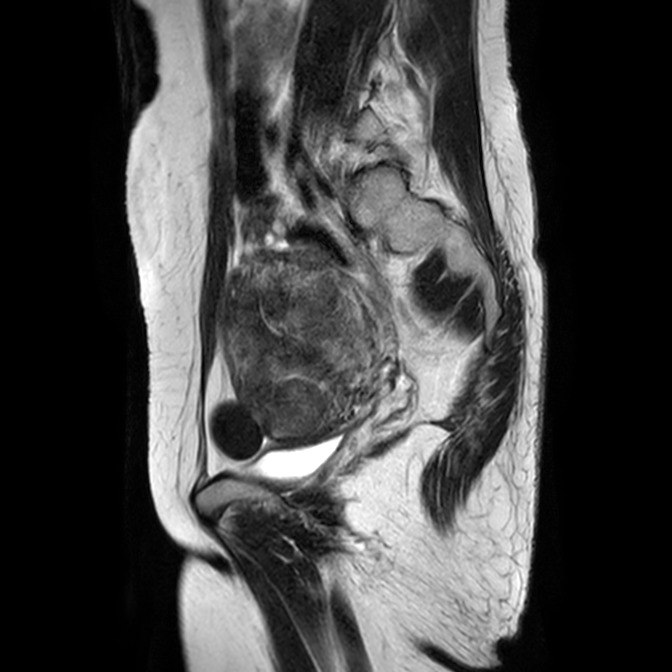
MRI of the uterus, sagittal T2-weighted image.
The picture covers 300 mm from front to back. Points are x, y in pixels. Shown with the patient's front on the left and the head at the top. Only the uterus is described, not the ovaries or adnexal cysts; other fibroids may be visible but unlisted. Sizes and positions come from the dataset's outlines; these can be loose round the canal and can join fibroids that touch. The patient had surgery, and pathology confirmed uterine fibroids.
The slice passes through the body of the uterus and its endometrium. Three fibroids are recorded on this image. Fibroid 1: 30 x 29 mm, intramural, T2 isointense to the myometrium. Fibroid 2: 28 x 24 mm, subserosal, T2 hypointense to the myometrium. Fibroid 3: 12 x 9 mm, submucosal, T2 hypointense to the myometrium. The distance from fibroid 1 to the endometrium is 20 mm.
Myometrium: (338, 337).
The endometrial canal is seen at (270, 328).
Fibroid 1 is seen at (294, 407).
Fibroid 2 is seen at (236, 427).
Fibroid 3 lies at (275, 305).